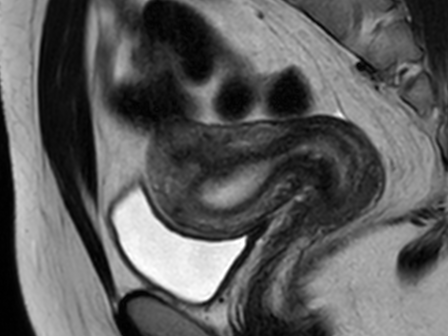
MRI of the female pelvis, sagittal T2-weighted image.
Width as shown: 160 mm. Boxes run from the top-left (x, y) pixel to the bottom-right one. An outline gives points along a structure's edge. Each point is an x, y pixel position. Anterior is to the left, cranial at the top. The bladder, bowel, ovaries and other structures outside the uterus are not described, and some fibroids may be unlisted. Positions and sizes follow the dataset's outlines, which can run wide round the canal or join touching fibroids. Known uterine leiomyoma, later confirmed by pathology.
This image runs through the body of the uterus and its endometrium. There is a 1.8 x 1.6 cm myoma at the posterior fundus at (178, 138).